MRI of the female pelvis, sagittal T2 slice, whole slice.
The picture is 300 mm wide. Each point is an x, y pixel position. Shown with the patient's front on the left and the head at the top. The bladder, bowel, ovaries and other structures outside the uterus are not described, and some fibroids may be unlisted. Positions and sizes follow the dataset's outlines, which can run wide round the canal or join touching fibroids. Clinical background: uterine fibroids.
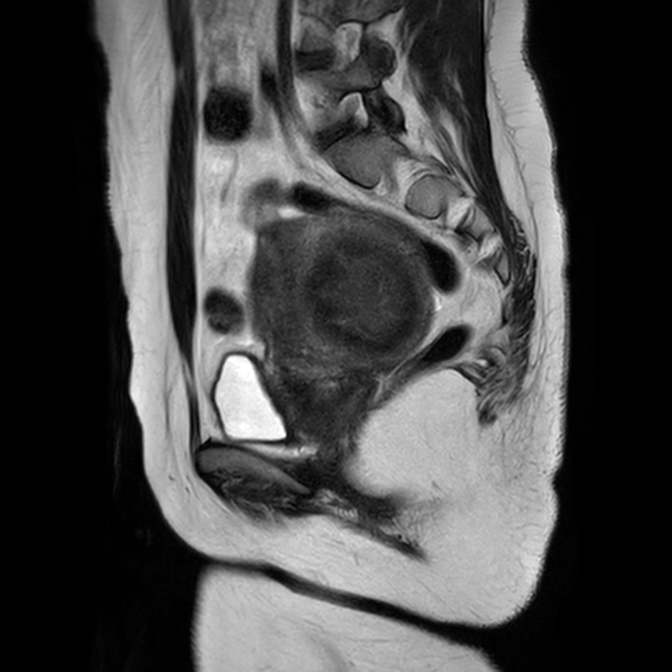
The plane lies through the lateral part of the uterus. There is a 5.6 x 4.9 cm intramural fibroid. It is hypointense to the myometrium on T2.
Myometrium: (305, 362).
Fibroid: (365, 293).